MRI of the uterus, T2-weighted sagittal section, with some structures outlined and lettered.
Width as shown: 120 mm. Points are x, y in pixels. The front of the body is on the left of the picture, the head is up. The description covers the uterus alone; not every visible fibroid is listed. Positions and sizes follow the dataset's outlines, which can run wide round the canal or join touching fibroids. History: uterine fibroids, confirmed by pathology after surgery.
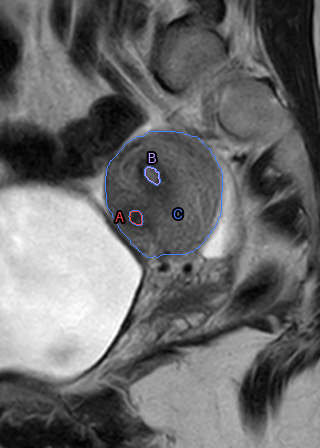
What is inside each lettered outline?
A: fibroid
B: endometrial canal
C: myometrium
Level: through the myometrium, at the margin of the endometrial canal. There is a 6 x 5 mm fibroid low in the anterior body, near the isthmus at (135, 216).